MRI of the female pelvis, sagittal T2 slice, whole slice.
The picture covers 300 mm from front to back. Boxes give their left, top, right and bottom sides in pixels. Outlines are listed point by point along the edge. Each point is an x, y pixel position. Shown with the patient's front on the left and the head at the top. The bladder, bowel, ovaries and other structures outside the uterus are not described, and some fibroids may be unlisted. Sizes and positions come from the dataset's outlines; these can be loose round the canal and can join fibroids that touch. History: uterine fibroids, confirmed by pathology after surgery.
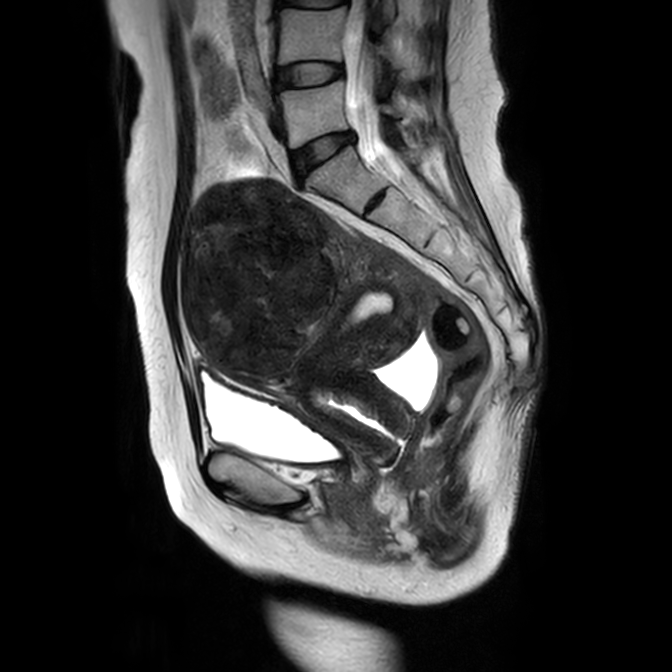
This image runs along the endocervical canal and up the endometrial canal. An intramural/subserosal fibroid measures 94 x 75 mm. It is hypointense to the myometrium on T2. The endometrium is about 8 mm thick on this image.
The whole uterus occupies outline (250, 178) (272, 179) (310, 201) (352, 236) (396, 260) (423, 290) (427, 308) (419, 338) (398, 359) (373, 372) (414, 415) (413, 430) (390, 466) (366, 461) (281, 401) (217, 371) (192, 340) (181, 307) (179, 257) (190, 209) (214, 184).
Endocervical canal: outline (314, 390) (324, 390) (338, 396) (349, 396) (361, 403) (368, 411) (386, 423) (403, 442) (399, 446) (390, 444) (326, 414) (313, 401) (311, 394).
The endometrial canal lies at outline (367, 292) (386, 292) (389, 294) (392, 299) (392, 309) (386, 313) (373, 314) (364, 318) (338, 334) (340, 326) (351, 309) (361, 295).
The fibroid occupies outline (250, 178) (272, 179) (301, 198) (333, 241) (340, 266) (325, 310) (279, 383) (256, 382) (208, 362) (192, 340) (181, 307) (179, 257) (190, 209) (214, 184).